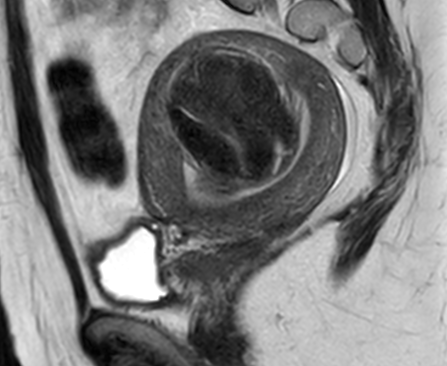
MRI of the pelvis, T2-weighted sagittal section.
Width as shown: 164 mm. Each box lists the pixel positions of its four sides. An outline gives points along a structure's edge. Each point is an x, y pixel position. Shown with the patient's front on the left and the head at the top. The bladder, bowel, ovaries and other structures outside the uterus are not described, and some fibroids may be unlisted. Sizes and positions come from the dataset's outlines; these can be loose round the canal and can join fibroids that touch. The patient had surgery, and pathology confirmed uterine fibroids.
Level: through the body of the uterus and its endometrium. A submucosal fibroid measures 56 x 51 mm.